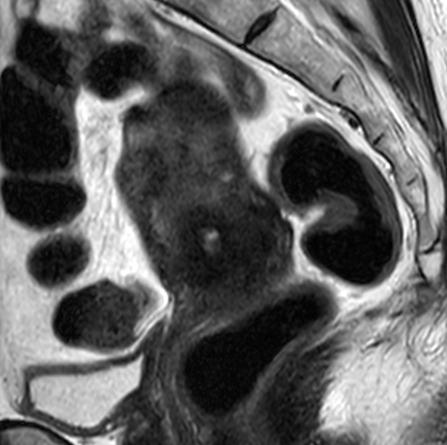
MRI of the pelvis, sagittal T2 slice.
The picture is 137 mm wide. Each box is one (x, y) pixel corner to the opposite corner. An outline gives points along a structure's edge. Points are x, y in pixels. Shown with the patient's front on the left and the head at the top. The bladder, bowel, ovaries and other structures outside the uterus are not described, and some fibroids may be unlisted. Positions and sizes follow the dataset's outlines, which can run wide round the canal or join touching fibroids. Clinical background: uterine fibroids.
Level: through the isthmus, with most of the endometrium out of plane. Four fibroids are recorded on this image. Fibroid 1: 24 x 14 mm, T2 hypointense to the myometrium. Fibroid 2: 18 x 16 mm, intramural/subserosal, T2 isointense to the myometrium. Fibroid 3: 13 x 9 mm, intramural/subserosal. Fibroid 4: 7 x 5 mm, intramural/subserosal.
The uterus with any fibroids is seen at box (115, 79) to (292, 332).
Canal at the isthmus: box (197, 227) to (220, 253).
Fibroid 1 is seen at box (156, 79) to (229, 123).
Fibroid 2 is seen at box (115, 147) to (168, 199).
Fibroid 3: box (246, 183) to (278, 221).
Fibroid 4 is seen at box (128, 106) to (149, 120).